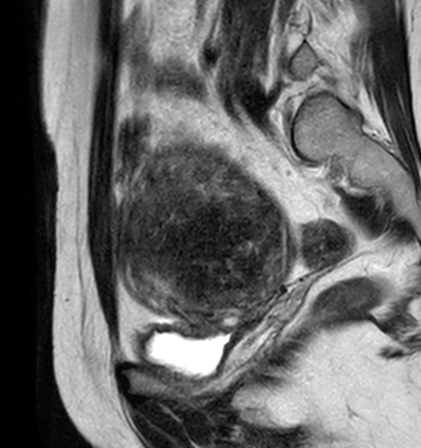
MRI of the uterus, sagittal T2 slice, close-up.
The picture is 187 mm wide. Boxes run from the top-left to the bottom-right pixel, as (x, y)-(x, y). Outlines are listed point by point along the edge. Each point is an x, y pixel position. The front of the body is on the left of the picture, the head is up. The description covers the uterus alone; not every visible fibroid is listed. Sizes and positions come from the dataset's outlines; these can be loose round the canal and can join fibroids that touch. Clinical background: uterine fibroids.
Findings: The slice passes through fibroid tissue at the edge of the uterus. An 8.1 x 7.3 cm leiomyoma is seen. It is heterogeneous on T2, with areas of lower and higher signal.
Impression: Uterine leiomyoma, 8.1 x 7.3 cm in this plane.